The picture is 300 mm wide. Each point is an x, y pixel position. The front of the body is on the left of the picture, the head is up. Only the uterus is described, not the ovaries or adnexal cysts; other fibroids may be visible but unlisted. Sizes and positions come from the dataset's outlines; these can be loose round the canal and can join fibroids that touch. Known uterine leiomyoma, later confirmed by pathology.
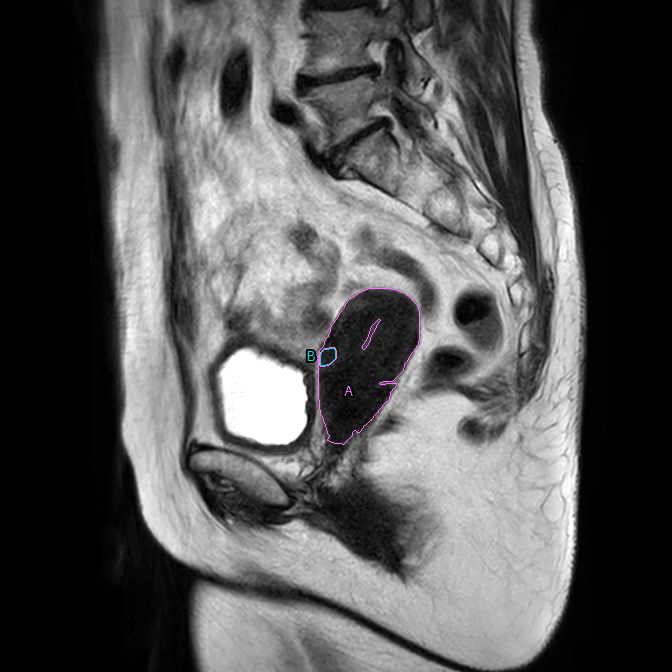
MRI of the uterus, T2-weighted sagittal image, with some structures outlined and lettered.
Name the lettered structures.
A: myometrium
B: myoma
The plane lies through the myometrium, at the margin of the endometrial canal. There is a 1.0 x 0.7 cm intramural/subserosal myoma low in the anterior body, near the isthmus at (327, 356).